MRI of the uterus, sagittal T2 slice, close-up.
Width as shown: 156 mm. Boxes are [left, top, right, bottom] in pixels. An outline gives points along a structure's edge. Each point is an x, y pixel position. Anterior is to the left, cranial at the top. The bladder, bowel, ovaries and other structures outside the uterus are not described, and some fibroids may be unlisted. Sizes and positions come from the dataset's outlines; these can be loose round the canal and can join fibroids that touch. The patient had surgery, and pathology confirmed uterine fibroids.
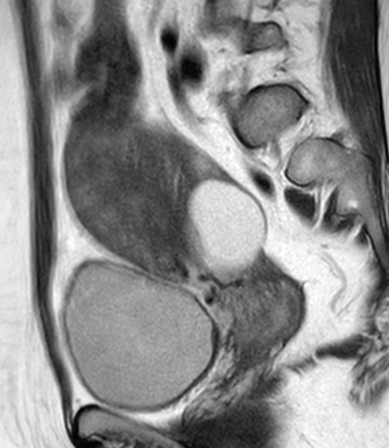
The slice passes through the lateral part of the uterus.
Structures:
- Uterus: outline 103,104 141,107 180,137 197,177 185,200 191,251 224,284 239,280 262,249 298,285 303,295 299,324 268,359 246,370 236,367 236,358 226,353 225,328 199,289 142,269 78,220 69,198 66,139 77,119